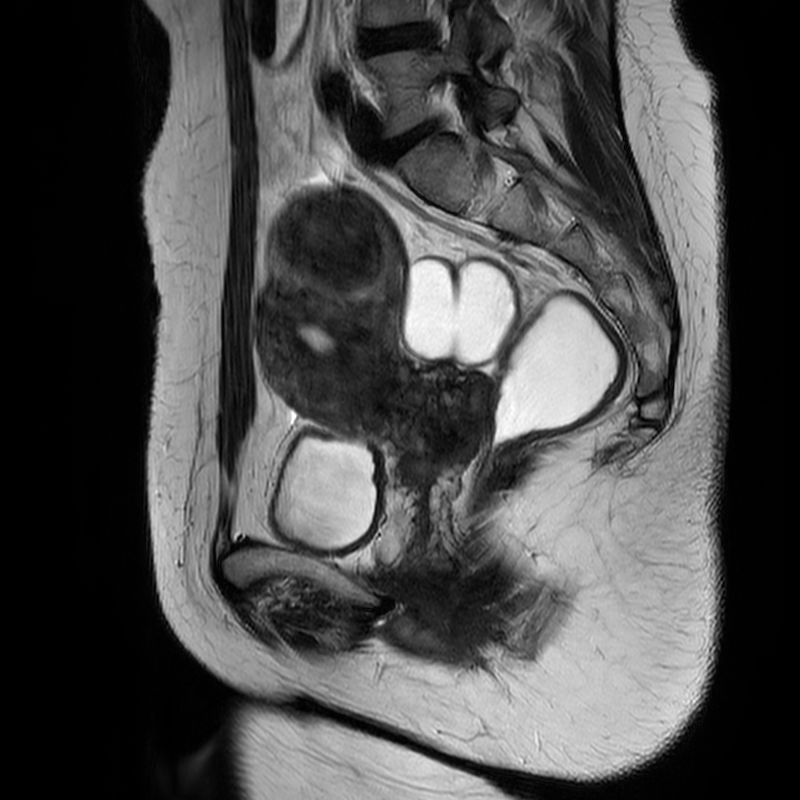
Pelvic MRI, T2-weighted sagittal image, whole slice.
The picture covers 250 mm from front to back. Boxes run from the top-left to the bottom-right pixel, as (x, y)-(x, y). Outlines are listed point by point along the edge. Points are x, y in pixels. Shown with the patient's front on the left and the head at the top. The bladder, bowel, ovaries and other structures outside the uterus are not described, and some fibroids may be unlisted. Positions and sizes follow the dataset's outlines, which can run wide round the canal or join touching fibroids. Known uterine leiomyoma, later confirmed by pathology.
Findings: This image runs through the body of the uterus and its endometrium. A 3.6 x 3.0 cm intramural fibroid is seen at the posterior fundus. It is T2 hypointense to the myometrium.
Impression: Intramural uterine fibroid, 3.6 x 3.0 cm in this plane.